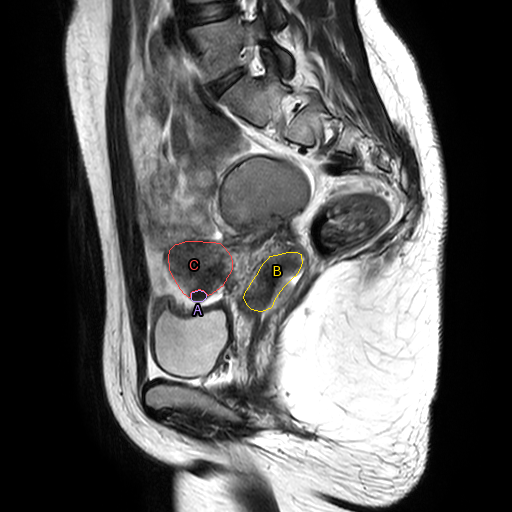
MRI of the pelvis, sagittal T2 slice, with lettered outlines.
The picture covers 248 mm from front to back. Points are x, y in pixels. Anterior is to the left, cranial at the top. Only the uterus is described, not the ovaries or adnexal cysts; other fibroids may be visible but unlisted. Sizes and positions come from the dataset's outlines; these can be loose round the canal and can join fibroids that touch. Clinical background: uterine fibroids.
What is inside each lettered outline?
A: leiomyoma
B: myometrium
C: myometrium
The slice passes through the lateral part of the uterus, away from the endometrium. A leiomyoma at (198, 296) measures 8 x 6 mm. This slice cuts it off-center.